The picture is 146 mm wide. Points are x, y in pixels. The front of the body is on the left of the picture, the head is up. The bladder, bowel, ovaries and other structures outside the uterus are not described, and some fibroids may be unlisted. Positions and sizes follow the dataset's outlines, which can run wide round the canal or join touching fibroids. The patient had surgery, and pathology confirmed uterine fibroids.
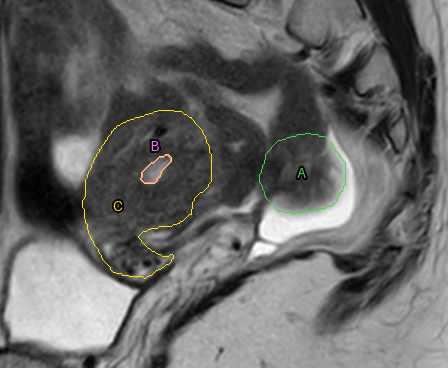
MRI of the uterus, sagittal T2-weighted image, with lettered outlines.
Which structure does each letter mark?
A: fibroid
B: endometrium
C: myometrium
Level: through the endometrial canal. There is a 29 x 28 mm fibroid at (303, 172). This slice cuts it off-center. It has heterogeneous T2 signal.